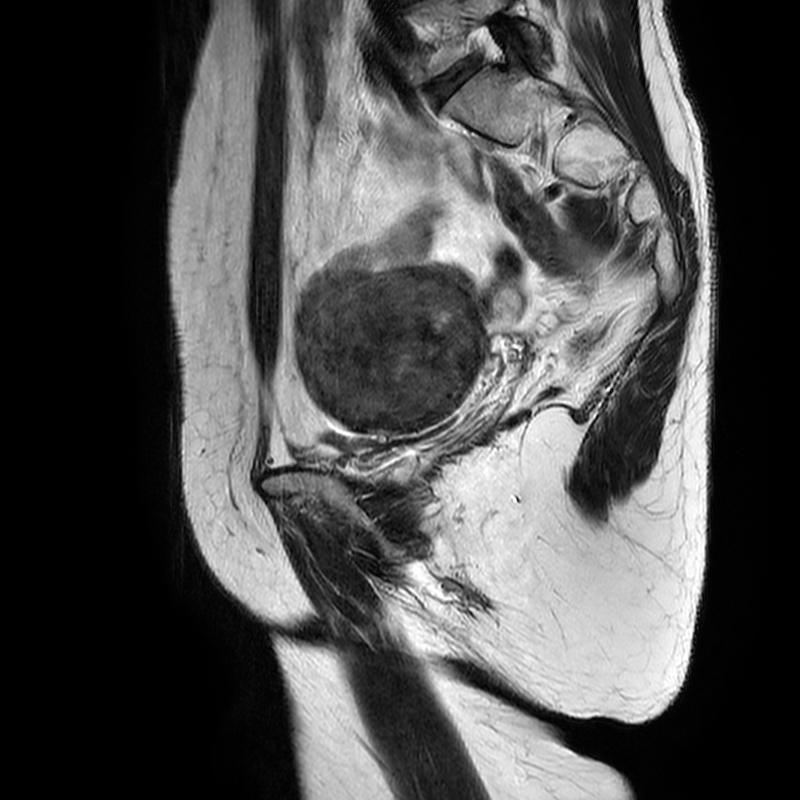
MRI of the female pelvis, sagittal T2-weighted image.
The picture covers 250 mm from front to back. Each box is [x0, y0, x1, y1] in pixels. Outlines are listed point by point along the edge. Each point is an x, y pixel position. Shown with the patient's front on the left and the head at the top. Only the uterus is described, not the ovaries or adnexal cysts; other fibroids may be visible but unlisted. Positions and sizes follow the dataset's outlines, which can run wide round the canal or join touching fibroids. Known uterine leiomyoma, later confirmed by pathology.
Findings: The plane lies through a fibroid, away from the endometrium. There is a 6.1 x 5.1 cm leiomyoma.
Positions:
- Leiomyoma: outline 404,268 437,271 465,290 478,302 485,339 452,414 387,437 350,429 319,408 300,377 300,355 319,301 352,280
Impression: Uterine leiomyoma, 6.1 x 5.1 cm in this plane.